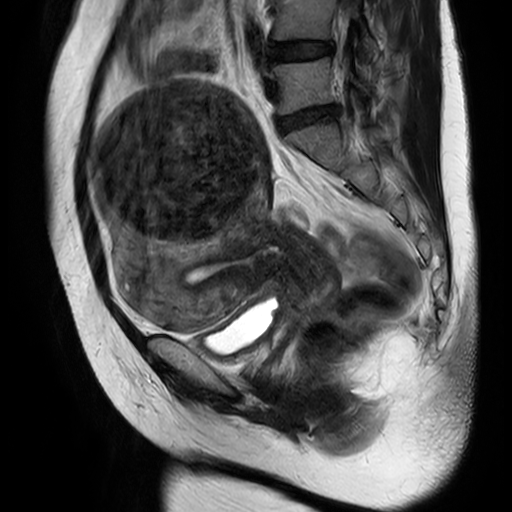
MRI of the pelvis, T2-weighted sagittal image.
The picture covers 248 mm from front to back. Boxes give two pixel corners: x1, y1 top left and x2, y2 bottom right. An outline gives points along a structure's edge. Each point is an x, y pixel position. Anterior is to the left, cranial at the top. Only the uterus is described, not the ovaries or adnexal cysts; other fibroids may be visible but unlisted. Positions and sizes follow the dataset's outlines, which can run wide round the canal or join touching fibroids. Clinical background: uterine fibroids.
Level: through the endometrial canal. An 84 x 82 mm intramural/subserosal fibroid is seen. It bulges the serosal contour. On T2 it is hypointense relative to the myometrium. Endometrial thickness is about 6 mm here.
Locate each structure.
The uterus is seen at outline 173,79 206,79 228,87 260,123 270,145 266,170 270,221 297,236 322,267 318,290 302,304 293,305 272,283 200,328 173,332 150,323 120,291 113,245 96,193 93,153 116,105 141,88.
The endometrial canal occupies outline 272,248 276,248 278,249 278,251 258,254 252,262 252,270 247,264 237,263 227,265 224,268 193,283 190,283 185,279 186,273 198,267 227,262 236,262 249,257 258,251.
The fibroid is seen at outline 173,79 206,79 228,87 246,102 270,145 269,163 260,182 215,236 196,245 151,240 129,227 110,207 98,169 99,143 112,116 137,90.